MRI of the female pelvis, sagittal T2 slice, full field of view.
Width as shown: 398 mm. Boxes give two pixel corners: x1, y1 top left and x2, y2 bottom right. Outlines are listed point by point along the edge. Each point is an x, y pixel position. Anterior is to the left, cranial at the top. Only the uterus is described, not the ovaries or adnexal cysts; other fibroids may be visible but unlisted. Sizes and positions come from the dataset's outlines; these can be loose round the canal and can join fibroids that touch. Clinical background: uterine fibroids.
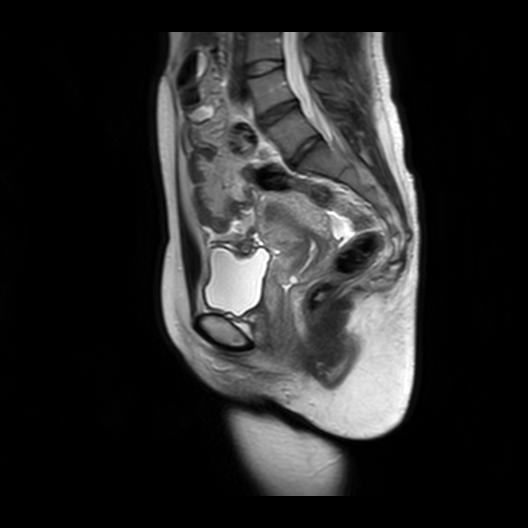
This image runs through the cervix and its canal but beside the endometrium. A 14 x 10 mm leiomyoma is seen at (270, 212). It is larger on neighboring slices. It is hypointense to the myometrium on T2. There is a nabothian cyst of 8 mm.